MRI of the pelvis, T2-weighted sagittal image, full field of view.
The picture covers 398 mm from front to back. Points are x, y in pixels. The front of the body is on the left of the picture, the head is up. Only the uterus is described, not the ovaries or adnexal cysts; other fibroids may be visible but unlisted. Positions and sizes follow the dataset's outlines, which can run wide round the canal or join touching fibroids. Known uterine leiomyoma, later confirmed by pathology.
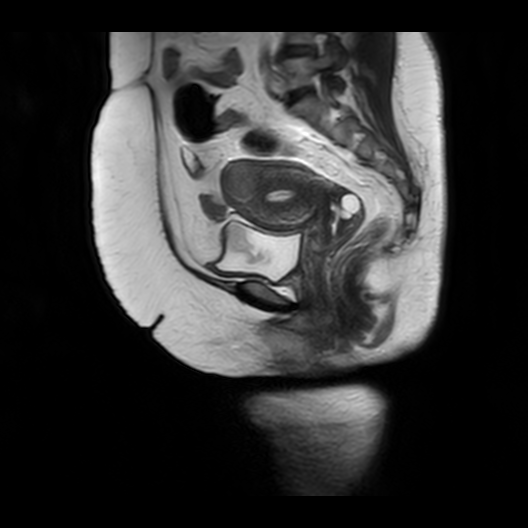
Level: along the endocervical canal and up the endometrial canal. The uterus lies anteverted. In this plane the uterus measures 113 x 55 mm, leiomyomas included. A 31 x 24 mm intramural leiomyoma is seen in the fundus. A 16 mm nabothian cyst is seen.